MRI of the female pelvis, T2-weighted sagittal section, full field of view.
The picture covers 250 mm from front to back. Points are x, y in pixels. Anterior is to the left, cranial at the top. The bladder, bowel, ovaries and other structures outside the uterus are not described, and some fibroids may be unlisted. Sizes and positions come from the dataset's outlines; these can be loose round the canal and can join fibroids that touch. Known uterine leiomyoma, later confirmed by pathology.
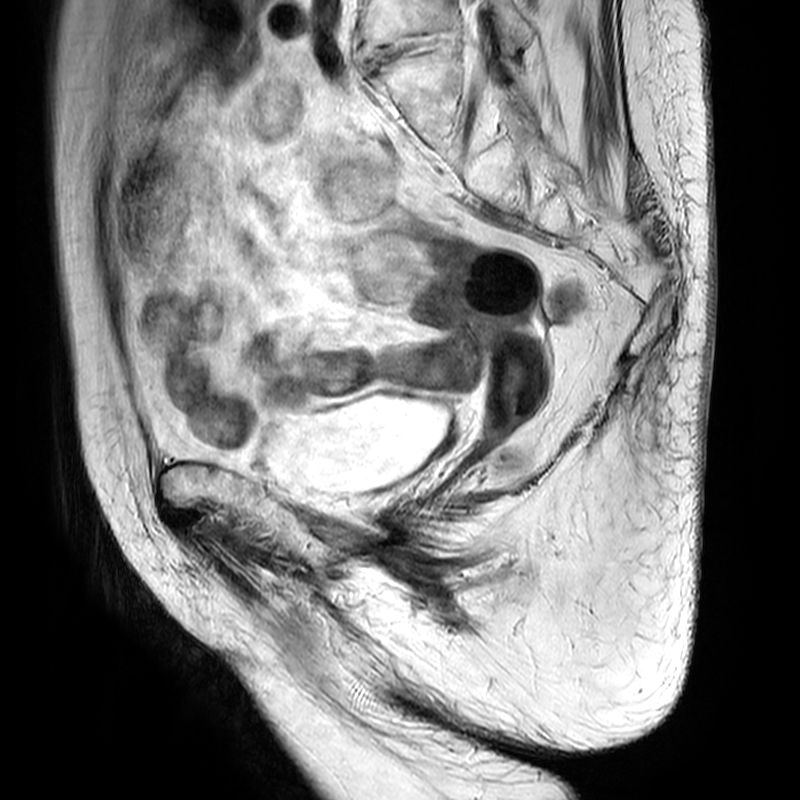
The slice passes through the cervix and its canal but beside the endometrium. A 2.2 x 2.0 cm fibroid is seen at (500, 285). It is hypointense to the myometrium on T2.